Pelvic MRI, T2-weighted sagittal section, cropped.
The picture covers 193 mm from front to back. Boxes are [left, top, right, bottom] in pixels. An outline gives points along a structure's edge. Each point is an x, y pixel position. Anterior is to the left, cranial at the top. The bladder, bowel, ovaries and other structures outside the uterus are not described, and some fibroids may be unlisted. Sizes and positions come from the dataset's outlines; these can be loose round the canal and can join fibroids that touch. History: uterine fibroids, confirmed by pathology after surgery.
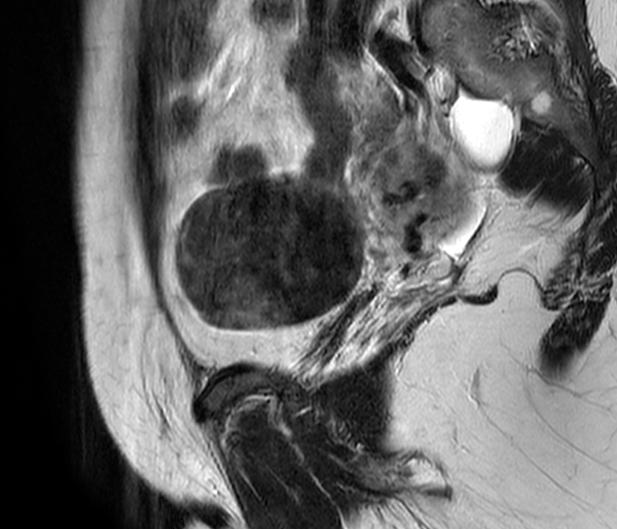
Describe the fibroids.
A 6.0 x 5.1 cm myoma is seen.
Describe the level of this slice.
The plane lies through fibroid tissue at the edge of the uterus.
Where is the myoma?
Box [173, 174, 362, 334].